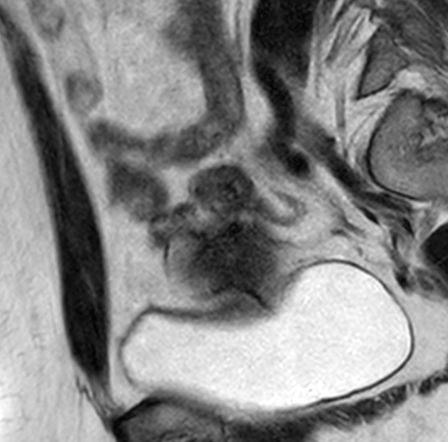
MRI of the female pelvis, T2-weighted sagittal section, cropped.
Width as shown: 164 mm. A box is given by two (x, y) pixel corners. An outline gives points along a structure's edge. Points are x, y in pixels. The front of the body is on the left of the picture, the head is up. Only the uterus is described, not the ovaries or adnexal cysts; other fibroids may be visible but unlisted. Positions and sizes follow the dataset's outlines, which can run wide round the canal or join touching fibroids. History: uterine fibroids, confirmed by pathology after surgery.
Level: through the lateral part of the uterus, away from the endometrium.
The whole uterus lies at outline (231, 222) (248, 222) (275, 233) (286, 249) (282, 267) (266, 284) (239, 297) (192, 298) (181, 291) (173, 277) (172, 262) (178, 249) (193, 232).